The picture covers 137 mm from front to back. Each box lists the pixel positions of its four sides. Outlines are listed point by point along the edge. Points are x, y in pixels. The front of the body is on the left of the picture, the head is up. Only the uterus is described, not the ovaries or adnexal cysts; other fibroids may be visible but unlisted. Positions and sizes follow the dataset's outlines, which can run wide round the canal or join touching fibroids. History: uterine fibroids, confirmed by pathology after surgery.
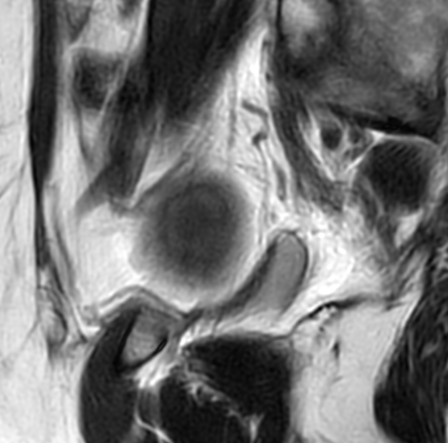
Pelvic MRI, T2-weighted sagittal section, close-up.
Level: through fibroid tissue at the edge of the uterus. A fibroid measures 43 x 36 mm. This slice cuts it off-center. It has heterogeneous T2 signal.
On this image:
- Fibroid: box left=130, top=171, right=252, bottom=287